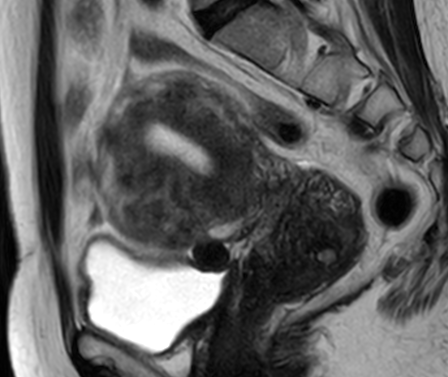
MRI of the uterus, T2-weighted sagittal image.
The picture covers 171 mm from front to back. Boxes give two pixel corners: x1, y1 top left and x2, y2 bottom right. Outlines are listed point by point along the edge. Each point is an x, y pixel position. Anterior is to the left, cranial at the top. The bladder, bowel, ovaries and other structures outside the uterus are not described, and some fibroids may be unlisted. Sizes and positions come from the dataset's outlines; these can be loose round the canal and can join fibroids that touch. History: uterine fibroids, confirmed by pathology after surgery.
The slice passes through the endometrial canal. At least two leiomyomas are seen. Leiomyoma 1 at (208, 255): 14 x 12 mm, intramural/subserosal, in the anterior body, T2 hypointense to the myometrium. Leiomyoma 2 at (181, 90): 12 x 8 mm, intramural, in the posterior fundus. Endometrial thickness is about 9 mm here. A 7 mm nabothian cyst is seen.